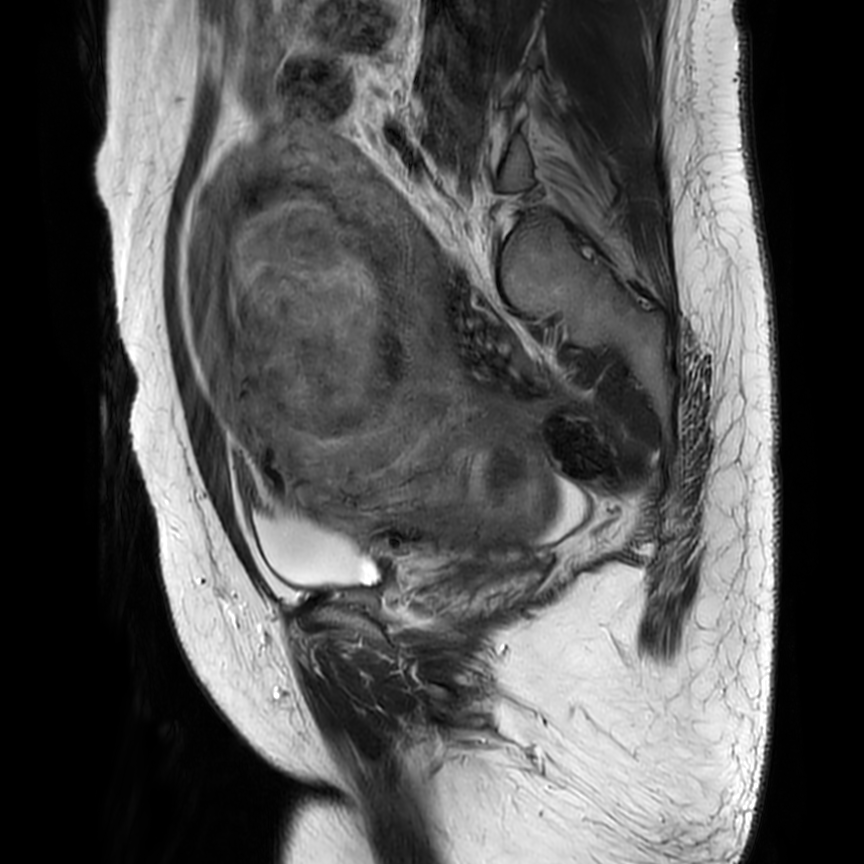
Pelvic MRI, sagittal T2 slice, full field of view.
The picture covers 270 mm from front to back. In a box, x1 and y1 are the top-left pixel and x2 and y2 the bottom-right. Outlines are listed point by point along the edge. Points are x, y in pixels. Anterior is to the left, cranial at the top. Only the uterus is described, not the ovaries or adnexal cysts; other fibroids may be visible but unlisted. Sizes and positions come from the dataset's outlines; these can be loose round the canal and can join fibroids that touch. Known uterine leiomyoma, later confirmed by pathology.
This image runs through the lateral part of the uterus, away from the endometrium. Two myomas are recorded on this image. Myoma 1 at (314, 323): 8.2 x 5.3 cm, intramural, T2 isointense to the myometrium. Myoma 2 at (503, 471): 2.0 x 1.5 cm.